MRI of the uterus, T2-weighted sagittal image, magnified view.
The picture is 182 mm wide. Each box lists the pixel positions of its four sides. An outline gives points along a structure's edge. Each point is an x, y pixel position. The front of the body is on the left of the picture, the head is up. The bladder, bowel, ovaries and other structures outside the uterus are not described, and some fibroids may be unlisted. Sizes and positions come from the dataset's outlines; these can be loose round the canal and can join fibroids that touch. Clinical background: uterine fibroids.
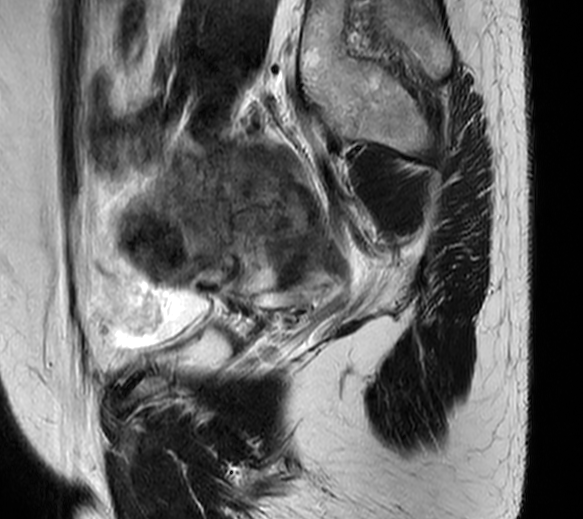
The plane lies through the lateral part of the uterus. At least two fibroids are seen. Fibroid 1 at (155, 245): 2.2 x 2.1 cm, intramural/subserosal. Fibroid 2 at (290, 272): 1.5 x 0.8 cm. Both are hypointense to the myometrium on T2. Fibroid 1 bulges the serosal contour.